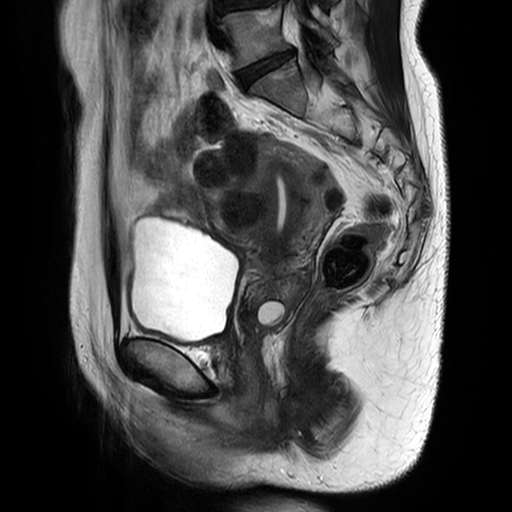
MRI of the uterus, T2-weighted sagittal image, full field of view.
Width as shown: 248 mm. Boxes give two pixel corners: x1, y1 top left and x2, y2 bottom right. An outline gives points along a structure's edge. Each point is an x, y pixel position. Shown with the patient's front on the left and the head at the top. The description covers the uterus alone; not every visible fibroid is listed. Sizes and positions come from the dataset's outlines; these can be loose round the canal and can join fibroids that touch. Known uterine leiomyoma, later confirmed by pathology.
The slice passes through the endometrial canal. At least four fibroids are seen. Fibroid 1: 37 x 23 mm, intramural/subserosal, at the anterior fundus, T2 hypointense to the myometrium. Fibroid 2: 23 x 21 mm, intramural, in the anterior uterine body, T2 hypointense to the myometrium. Fibroid 3: 12 x 9 mm, intramural/subserosal, in the posterior body, T2 hypointense to the myometrium. Fibroid 4: 7 x 6 mm, intramural, in the posterior fundus. Fibroid 1 lies mostly within the myometrium and has a subserosal part. Endometrial thickness is about 4 mm here. There is a nabothian cyst of 14 mm.
The whole uterus is seen at box x1=193 y1=129 x2=341 y2=337.
Endometrium: box x1=277 y1=176 x2=285 y2=231.
Fibroid 1 occupies box x1=193 y1=129 x2=257 y2=186.
Fibroid 2 lies at box x1=220 y1=190 x2=264 y2=229.
Fibroid 3 is seen at box x1=325 y1=188 x2=341 y2=210.
Fibroid 4 lies at box x1=314 y1=171 x2=325 y2=184.
The nabothian cyst occupies box x1=258 y1=301 x2=284 y2=325.